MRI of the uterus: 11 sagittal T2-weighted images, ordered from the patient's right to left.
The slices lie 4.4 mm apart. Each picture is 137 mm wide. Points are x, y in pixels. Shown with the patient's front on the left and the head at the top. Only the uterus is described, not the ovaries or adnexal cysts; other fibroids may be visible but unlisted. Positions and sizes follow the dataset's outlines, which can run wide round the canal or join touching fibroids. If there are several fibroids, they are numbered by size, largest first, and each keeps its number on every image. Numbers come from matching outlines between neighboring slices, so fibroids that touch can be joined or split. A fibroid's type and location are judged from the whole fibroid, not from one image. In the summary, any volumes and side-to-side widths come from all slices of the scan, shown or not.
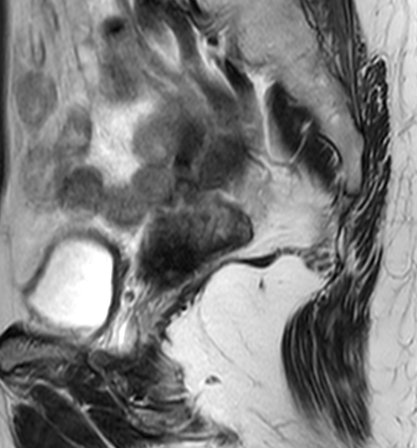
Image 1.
The plane lies through the right lateral part of the uterus.
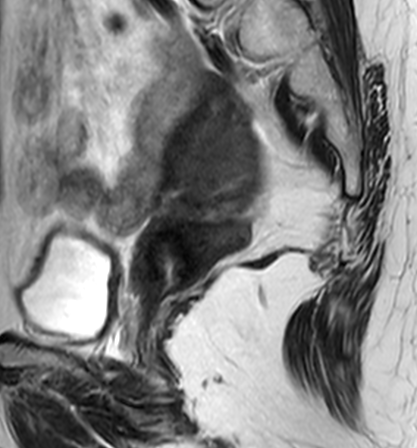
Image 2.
The plane lies through the cervix and its canal but beside the endometrium.
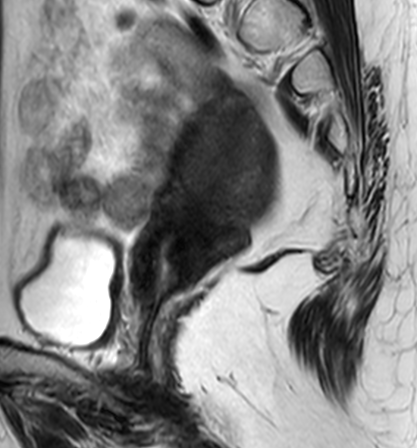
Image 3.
The slice passes through the cervix and its canal but beside the endometrium.
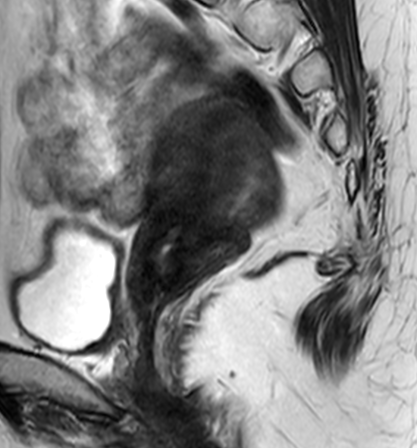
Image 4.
The slice passes through the cervix and its canal but beside the endometrium. There is a nabothian cyst of 4 mm.
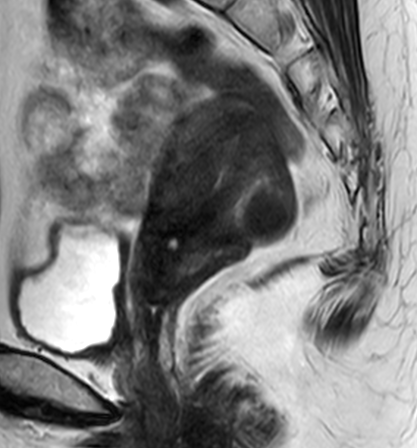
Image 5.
The slice passes through the endometrial canal. There is a 1.6 x 1.5 cm intramural/subserosal fibroid in the posterior uterine body at (262, 216). The distance from it to the endometrium is 10 mm. On T2 it is hypointense relative to the myometrium. There is a nabothian cyst of 5 mm.
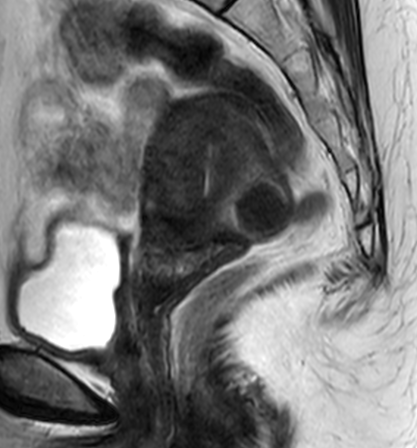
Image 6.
The plane lies through the myometrium, at the margin of the endometrial canal. An intramural/subserosal fibroid in the posterior body at (263, 209) measures 1.9 x 1.6 cm. It is T2 hypointense to the myometrium.
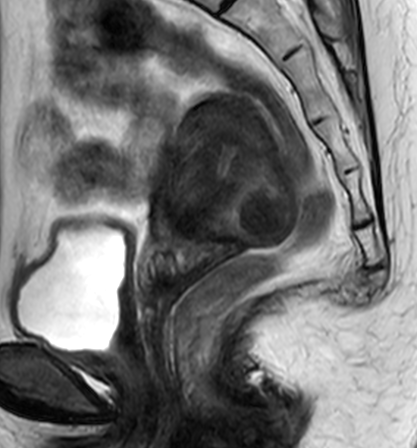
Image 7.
This image runs through the body of the uterus and its endometrium. An intramural/subserosal fibroid in the posterior body at (263, 212) measures 1.7 x 1.6 cm.
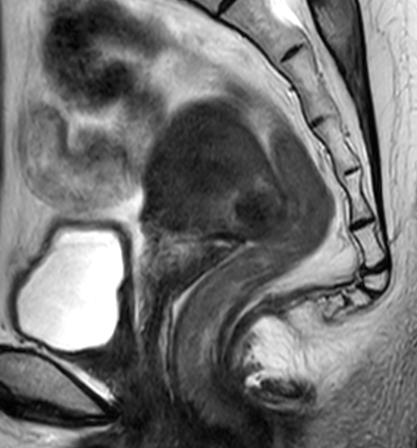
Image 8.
This image runs through the left lateral part of the uterus. An intramural/subserosal fibroid in the posterior uterine body at (253, 207) measures 1.5 x 1.4 cm.
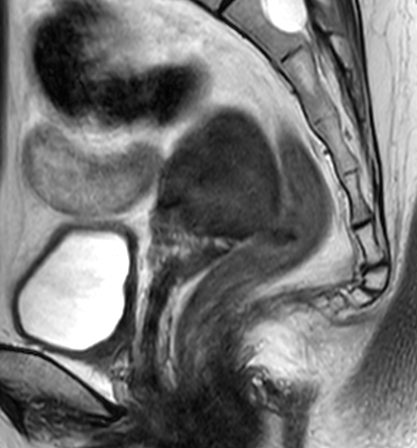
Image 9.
The slice passes through the left lateral part of the uterus.
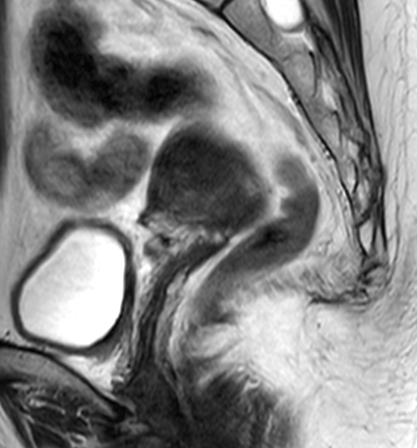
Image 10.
The slice passes through the left lateral part of the uterus, away from the endometrium.
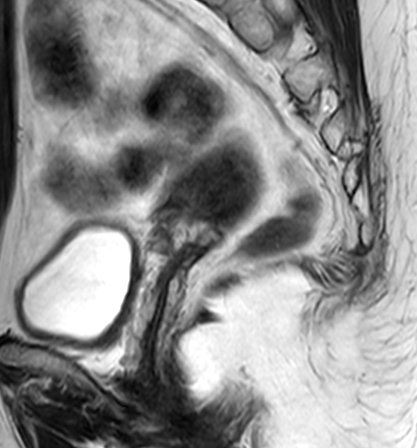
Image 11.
This image runs through the left lateral part of the uterus.
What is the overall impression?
- A single fibroid is recorded.
- The fibroid (image 6): 1.9 x 1.6 x 1.8 cm, intramural/subserosal, in the posterior body, T2 hypointense to the myometrium.
- Nabothian cysts measure up to 5 mm.
- Pathology after surgery confirmed uterine fibroids.